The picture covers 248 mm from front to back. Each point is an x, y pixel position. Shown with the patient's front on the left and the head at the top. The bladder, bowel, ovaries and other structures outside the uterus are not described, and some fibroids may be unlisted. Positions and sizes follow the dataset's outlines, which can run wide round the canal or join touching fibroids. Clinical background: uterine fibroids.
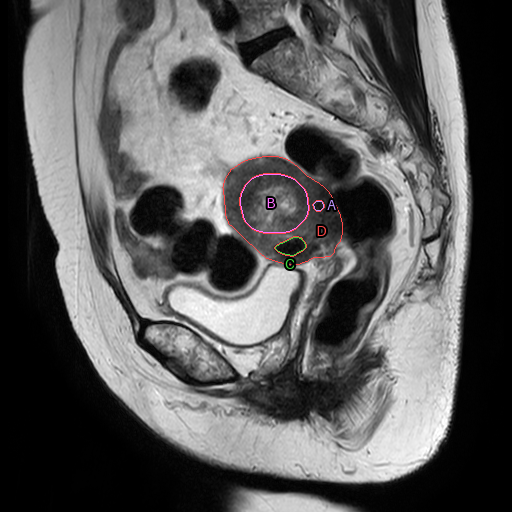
MRI of the pelvis, sagittal T2-weighted image, with some structures outlined and lettered.
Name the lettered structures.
A: fibroid 3
B: fibroid 1
C: fibroid 2
D: myometrium
This image runs through the lateral part of the uterus, away from the endometrium. This slice shows at least three fibroids. Fibroid 1 at (271, 203): 3.4 x 3.0 cm, heterogeneous T2 signal. Fibroid 2 at (291, 247): 1.5 x 0.9 cm, intramural, T2 hypointense to the myometrium. Fibroid 3 at (318, 205): 6 x 5 mm, intramural.